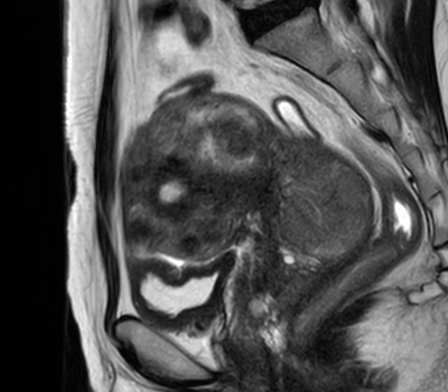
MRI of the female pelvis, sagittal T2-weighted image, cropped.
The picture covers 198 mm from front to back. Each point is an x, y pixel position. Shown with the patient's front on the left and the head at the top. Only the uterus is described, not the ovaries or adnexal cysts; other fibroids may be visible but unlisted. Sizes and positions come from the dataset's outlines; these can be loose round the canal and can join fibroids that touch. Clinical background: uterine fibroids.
Level: through the endometrial canal. Five fibroids are recorded on this image. Fibroid 1: 48 x 43 mm. Fibroid 2: 21 x 19 mm, intramural, in the posterior body, T2 isointense to the myometrium. Fibroid 3: 13 x 11 mm, intramural/subserosal, in the anterior fundus, T2 hypointense to the myometrium. Fibroid 4: 10 x 10 mm, intramural, in the anterior uterine body, T2 hypointense to the myometrium. Fibroid 5: 9 x 7 mm, intramural. A 7 mm nabothian cyst is seen.
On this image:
- Myometrium: (230, 200)
- Endometrium: (170, 192)
- Canal at the isthmus: (281, 250)
- Fibroid 1: (324, 206)
- Fibroid 2: (234, 137)
- Fibroid 3: (139, 230)
- Fibroid 4: (190, 245)
- Fibroid 5: (138, 174)
- Nabothian cyst: (288, 259)